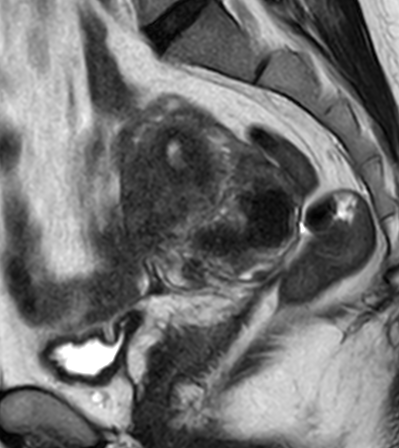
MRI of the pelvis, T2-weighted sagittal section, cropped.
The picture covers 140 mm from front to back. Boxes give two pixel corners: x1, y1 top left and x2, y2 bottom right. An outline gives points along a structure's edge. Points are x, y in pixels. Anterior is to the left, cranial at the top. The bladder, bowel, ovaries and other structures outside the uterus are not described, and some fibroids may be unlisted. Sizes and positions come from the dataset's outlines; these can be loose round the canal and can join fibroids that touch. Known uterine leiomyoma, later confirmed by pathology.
The slice passes through the endometrial canal. This slice shows at least three leiomyomas. Leiomyoma 1: 24 x 23 mm, intramural, in the posterior uterine body, T2 hypointense to the myometrium. Leiomyoma 2: 17 x 12 mm, intramural, T2 hypointense to the myometrium. Leiomyoma 3: 9 x 8 mm, intramural.
Whole uterus: outline 163,97 184,97 201,107 304,193 296,247 254,285 173,288 129,244 119,190 121,136.
The endometrial canal lies at box x1=167 y1=137 x2=186 y2=169.
Leiomyoma 1 occupies outline 275,187 282,187 294,196 295,223 285,243 255,248 244,238 247,216 237,199 245,192 260,193.
Leiomyoma 2 occupies outline 211,223 223,223 235,230 241,240 234,251 223,255 209,255 194,247 193,240 196,233.
Leiomyoma 3 is seen at box x1=180 y1=259 x2=203 y2=280.